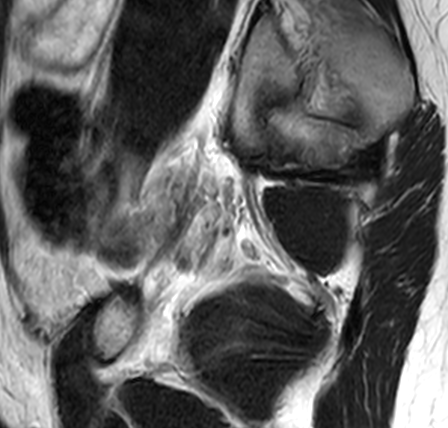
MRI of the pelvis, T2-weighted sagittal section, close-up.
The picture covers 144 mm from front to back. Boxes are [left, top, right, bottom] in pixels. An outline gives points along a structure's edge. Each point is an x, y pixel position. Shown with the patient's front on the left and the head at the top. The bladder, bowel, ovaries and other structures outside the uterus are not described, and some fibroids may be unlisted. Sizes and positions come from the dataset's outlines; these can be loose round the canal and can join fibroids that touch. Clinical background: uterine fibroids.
Level: through the lateral part of the uterus, away from the endometrium. There is a 1.8 x 1.3 cm subserosal leiomyoma at (118, 245). More than half of it projects beyond the myometrium. It is T2 hypointense to the myometrium.